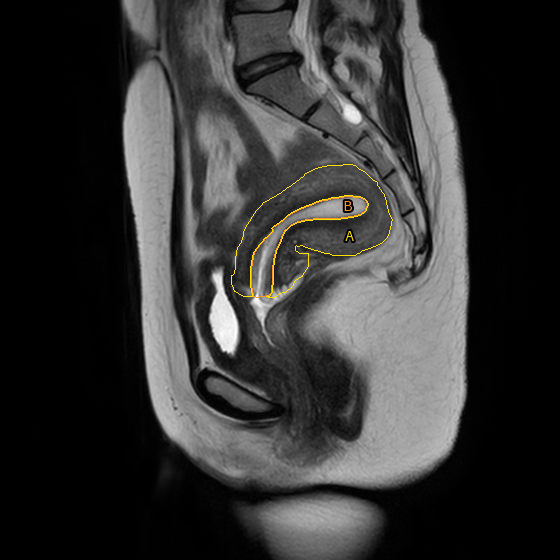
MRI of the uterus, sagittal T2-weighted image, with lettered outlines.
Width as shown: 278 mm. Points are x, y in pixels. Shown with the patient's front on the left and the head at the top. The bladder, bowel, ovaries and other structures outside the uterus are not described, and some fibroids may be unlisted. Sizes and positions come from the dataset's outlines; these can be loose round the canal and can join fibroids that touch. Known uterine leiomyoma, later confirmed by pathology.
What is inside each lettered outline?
A: myometrium and cervical stroma
B: endometrial and endocervical canal
Level: through the endometrial and endocervical canals. The uterus lies retroverted. The uterus is 9.0 x 5.1 cm on this image. The endometrium is about 9 mm thick on this image.